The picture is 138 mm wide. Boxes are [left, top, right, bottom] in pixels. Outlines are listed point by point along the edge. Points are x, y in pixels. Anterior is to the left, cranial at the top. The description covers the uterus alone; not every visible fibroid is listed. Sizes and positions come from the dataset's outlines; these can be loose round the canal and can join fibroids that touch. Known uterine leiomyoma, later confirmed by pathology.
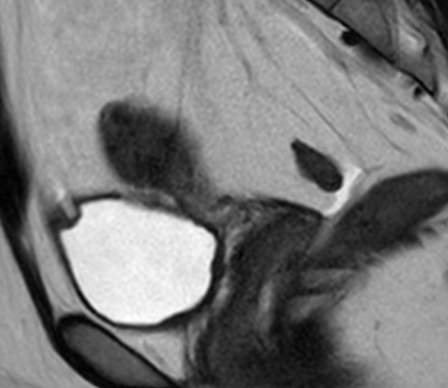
MRI of the female pelvis, T2-weighted sagittal image, cropped.
This image runs through the lateral part of the uterus, away from the endometrium.
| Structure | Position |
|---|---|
| uterus (part 1) | outline 113,106 134,108 175,122 200,158 201,193 182,196 122,180 114,171 102,129 103,111 |
| uterus (part 2) | outline 283,217 302,219 306,228 299,245 272,270 238,267 235,264 235,253 240,245 246,238 257,238 |